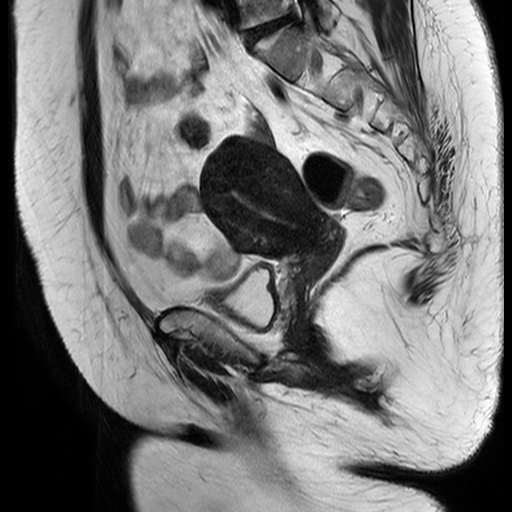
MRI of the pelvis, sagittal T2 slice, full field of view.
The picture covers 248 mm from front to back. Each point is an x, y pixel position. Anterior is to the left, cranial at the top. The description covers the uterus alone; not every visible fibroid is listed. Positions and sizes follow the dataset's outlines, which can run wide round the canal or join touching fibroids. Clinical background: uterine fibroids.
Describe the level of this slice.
This image runs through the endometrial canal.
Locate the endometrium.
(235, 194).